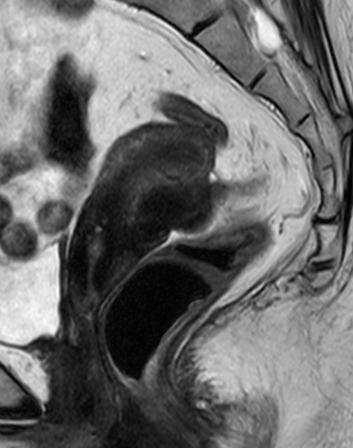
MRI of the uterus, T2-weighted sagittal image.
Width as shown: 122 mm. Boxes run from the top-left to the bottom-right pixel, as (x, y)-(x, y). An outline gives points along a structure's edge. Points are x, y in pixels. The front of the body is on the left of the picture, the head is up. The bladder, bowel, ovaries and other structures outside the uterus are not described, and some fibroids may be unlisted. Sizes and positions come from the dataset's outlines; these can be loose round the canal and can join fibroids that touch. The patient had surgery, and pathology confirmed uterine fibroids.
Level: through the cervix and its canal but beside the endometrium. There is a 31 x 20 mm leiomyoma. It is T2 hypointense to the myometrium.